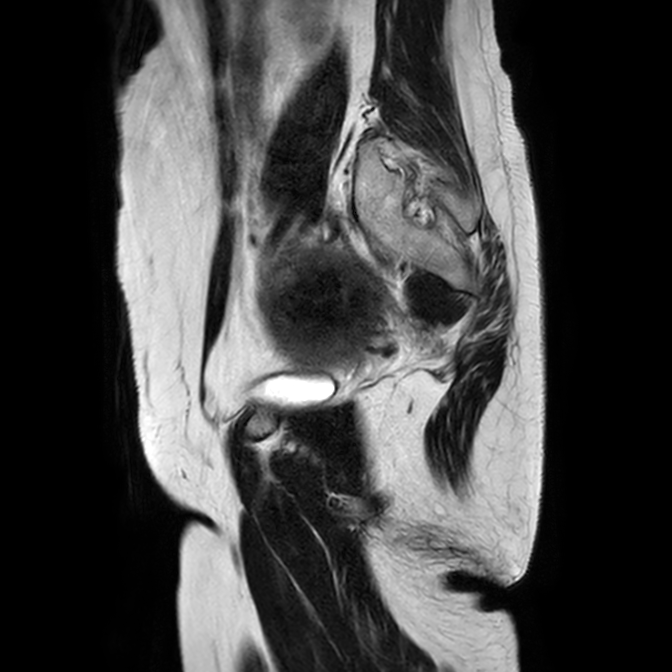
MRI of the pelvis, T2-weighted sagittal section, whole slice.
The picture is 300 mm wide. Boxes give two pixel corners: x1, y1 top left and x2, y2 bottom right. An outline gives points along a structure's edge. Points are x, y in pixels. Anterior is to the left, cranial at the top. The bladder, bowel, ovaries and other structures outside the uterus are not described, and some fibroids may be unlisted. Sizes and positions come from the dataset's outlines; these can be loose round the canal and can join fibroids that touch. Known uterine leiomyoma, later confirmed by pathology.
This image runs through the lateral part of the uterus. A myoma measures 4.2 x 2.7 cm. It is larger on neighboring slices. It is hypointense to the myometrium on T2.
The uterus with any fibroids occupies box x1=260 y1=247 x2=387 y2=366.
Myoma: box x1=274 y1=270 x2=366 y2=328.